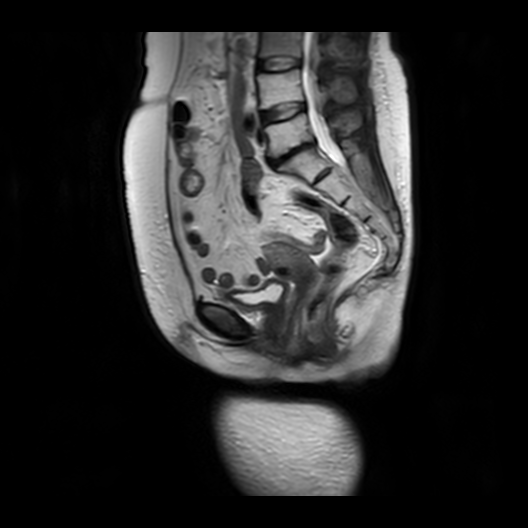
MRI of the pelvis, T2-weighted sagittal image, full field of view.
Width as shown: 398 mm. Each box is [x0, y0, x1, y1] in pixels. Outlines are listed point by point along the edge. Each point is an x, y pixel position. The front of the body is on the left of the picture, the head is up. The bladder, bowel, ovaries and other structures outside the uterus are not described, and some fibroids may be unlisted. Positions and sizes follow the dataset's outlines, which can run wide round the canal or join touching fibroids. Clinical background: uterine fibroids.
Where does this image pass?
The plane lies through the lateral part of the uterus, away from the endometrium.
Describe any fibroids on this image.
A leiomyoma at (283, 271) measures 1.1 x 0.7 cm. It is T2 hypointense to the myometrium.
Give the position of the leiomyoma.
Box [276, 267, 289, 275].